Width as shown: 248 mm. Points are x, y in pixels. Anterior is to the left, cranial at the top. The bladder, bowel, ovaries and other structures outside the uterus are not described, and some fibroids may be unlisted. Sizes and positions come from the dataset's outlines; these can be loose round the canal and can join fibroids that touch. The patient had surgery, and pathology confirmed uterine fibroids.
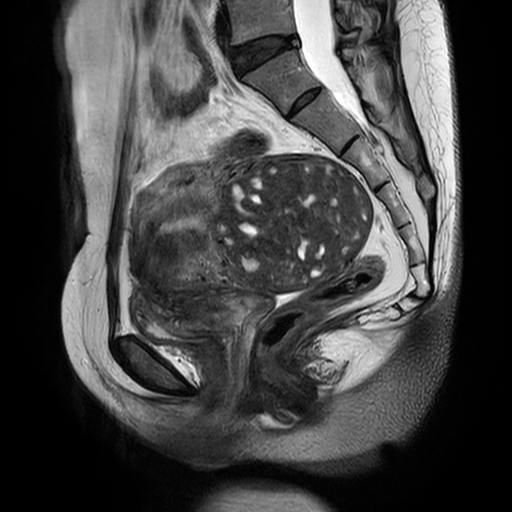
MRI of the pelvis, sagittal T2-weighted image, full field of view.
The slice passes through the body of the uterus and its endometrium. There is a 77 x 72 mm subserosal fibroid. More than half of it projects beyond the myometrium. It has heterogeneous T2 signal.